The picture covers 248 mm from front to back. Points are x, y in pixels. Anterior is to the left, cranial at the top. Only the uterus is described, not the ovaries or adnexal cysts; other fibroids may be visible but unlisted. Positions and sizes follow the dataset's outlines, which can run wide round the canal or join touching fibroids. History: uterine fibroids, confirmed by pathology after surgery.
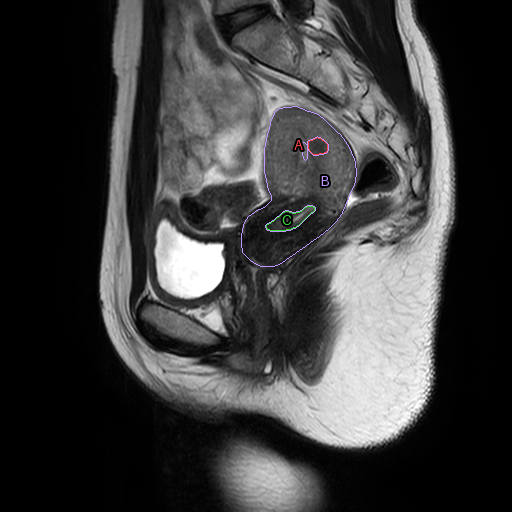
MRI of the uterus, sagittal T2-weighted image, with some structures outlined and lettered.
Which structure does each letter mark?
A: myoma
B: myometrium and cervical stroma
C: endocervical canal
Level: through the endocervical canal and the edge of the endometrial canal. There is an 11 x 9 mm intramural myoma in the posterior body just below the fundus at (317, 146). On T2 it is hypointense relative to the myometrium.